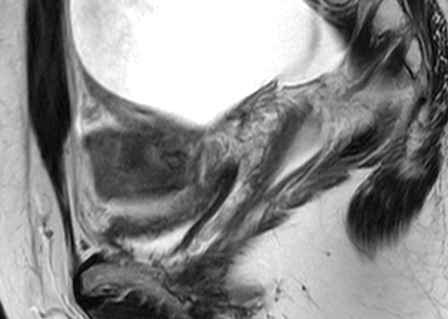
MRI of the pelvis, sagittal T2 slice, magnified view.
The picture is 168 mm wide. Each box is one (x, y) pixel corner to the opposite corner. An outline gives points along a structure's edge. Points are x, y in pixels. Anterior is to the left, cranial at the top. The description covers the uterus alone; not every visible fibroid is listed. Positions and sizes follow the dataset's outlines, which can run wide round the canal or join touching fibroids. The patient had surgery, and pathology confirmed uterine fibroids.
Findings: This image runs through the lateral part of the uterus, away from the endometrium. There is a 13 x 11 mm intramural leiomyoma. On T2 it is hypointense relative to the myometrium.
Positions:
- Whole uterus: box (85, 130) to (198, 198)
- Leiomyoma: box (119, 143) to (150, 172)
Impression: Intramural uterine leiomyoma, 13 x 11 mm in this plane.